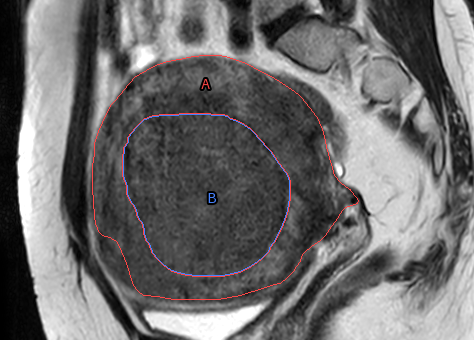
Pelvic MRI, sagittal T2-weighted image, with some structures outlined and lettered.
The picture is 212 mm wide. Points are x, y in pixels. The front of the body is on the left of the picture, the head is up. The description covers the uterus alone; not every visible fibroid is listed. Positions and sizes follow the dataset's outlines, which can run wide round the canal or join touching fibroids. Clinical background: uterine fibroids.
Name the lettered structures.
A: myometrium
B: fibroid
This image runs through the lateral part of the uterus. There is an 8.2 x 7.0 cm fibroid. It is about isointense to the myometrium on T2.